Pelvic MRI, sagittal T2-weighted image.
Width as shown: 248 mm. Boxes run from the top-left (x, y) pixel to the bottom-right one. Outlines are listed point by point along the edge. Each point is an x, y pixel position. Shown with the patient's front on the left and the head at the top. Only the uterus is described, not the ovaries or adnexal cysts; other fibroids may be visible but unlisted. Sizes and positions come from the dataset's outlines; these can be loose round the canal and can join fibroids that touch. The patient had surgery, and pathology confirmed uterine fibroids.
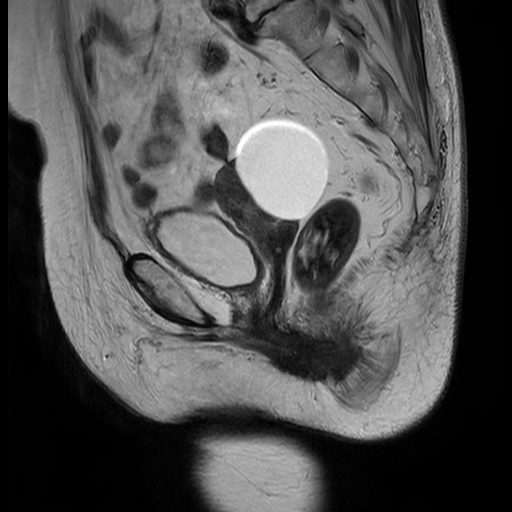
This image runs through the myometrium beside the endometrial canal. A 4 mm nabothian cyst is seen.
The uterus is seen at outline 226,165 232,166 256,205 269,216 285,224 287,236 280,252 264,253 219,208 214,198 213,184 217,172.
Nabothian cyst: box (276, 247) to (281, 252).